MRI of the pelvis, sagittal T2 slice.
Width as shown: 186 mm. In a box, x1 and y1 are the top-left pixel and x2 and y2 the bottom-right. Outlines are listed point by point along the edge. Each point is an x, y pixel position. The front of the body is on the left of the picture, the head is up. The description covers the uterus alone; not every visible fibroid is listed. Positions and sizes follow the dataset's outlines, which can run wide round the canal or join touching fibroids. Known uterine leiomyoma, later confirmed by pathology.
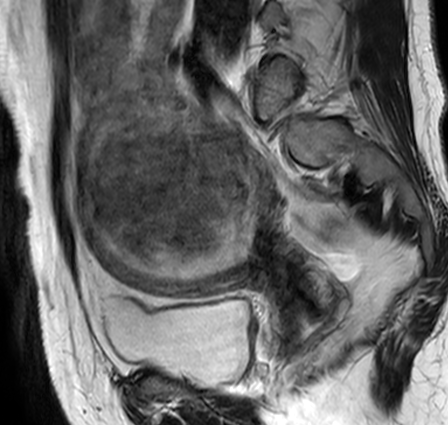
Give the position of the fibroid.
Box x1=88 y1=112 x2=252 y2=263.
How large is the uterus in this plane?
The uterus is 13.7 x 8.3 cm on this image, fibroids included.
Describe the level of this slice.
Level: along the endocervical canal and up the endometrial canal.
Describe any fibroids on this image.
A transmural (submucosal/subserosal) fibroid measures 7.1 x 6.8 cm. It takes up nearly the full thickness of the myometrium, from endometrium to serosa. It is about isointense to the myometrium on T2.